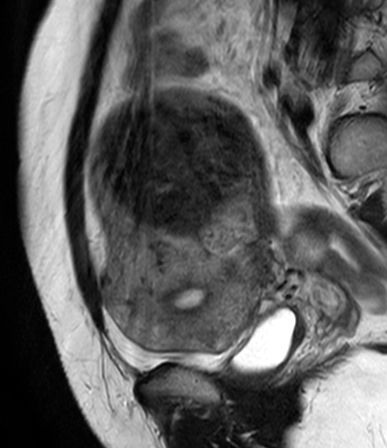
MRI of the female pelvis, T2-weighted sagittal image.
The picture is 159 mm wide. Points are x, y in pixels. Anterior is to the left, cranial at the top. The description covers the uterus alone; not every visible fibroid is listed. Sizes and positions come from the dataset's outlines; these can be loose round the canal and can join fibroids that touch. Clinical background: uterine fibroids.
This image runs through the body of the uterus and its endometrium. An intramural/subserosal fibroid measures 66 x 62 mm. It bulges the serosal contour. It is T2 hypointense to the myometrium.